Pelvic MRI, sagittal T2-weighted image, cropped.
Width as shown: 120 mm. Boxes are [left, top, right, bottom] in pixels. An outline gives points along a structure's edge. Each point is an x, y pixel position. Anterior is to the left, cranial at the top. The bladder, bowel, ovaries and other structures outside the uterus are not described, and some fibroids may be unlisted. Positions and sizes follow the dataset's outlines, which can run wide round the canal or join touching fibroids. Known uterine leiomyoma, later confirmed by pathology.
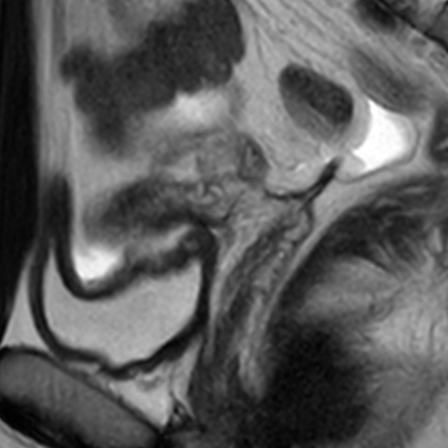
Level: through the lateral part of the uterus.
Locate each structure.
The uterus with any fibroids is seen at box [87, 180, 190, 243].